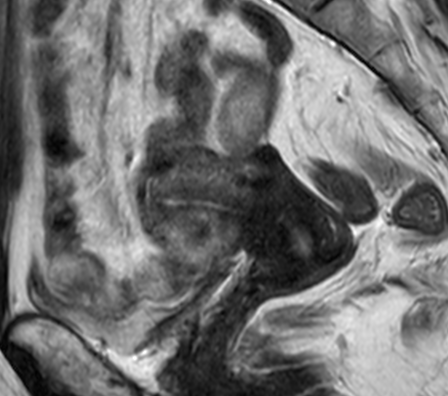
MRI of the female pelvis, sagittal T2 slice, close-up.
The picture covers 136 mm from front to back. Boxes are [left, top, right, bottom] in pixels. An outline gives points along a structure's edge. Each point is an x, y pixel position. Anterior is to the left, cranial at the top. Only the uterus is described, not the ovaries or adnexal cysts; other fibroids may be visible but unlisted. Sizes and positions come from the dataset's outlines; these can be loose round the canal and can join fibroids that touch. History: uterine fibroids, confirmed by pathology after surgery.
This image runs through the endometrial and endocervical canals. Anteverted uterus. This slice shows at least five leiomyomas. Leiomyoma 1 at (266, 154): 8 x 6 mm, at the posterior isthmus. Leiomyoma 2 at (157, 167): 9 x 5 mm, intramural, in the posterior fundus. Leiomyoma 3 at (266, 183): 7 x 4 mm, in the posterior isthmus. Leiomyoma 4 at (202, 232): 5 x 4 mm, in the anterior uterine body. Leiomyoma 5 at (240, 179): 4 x 3 mm.